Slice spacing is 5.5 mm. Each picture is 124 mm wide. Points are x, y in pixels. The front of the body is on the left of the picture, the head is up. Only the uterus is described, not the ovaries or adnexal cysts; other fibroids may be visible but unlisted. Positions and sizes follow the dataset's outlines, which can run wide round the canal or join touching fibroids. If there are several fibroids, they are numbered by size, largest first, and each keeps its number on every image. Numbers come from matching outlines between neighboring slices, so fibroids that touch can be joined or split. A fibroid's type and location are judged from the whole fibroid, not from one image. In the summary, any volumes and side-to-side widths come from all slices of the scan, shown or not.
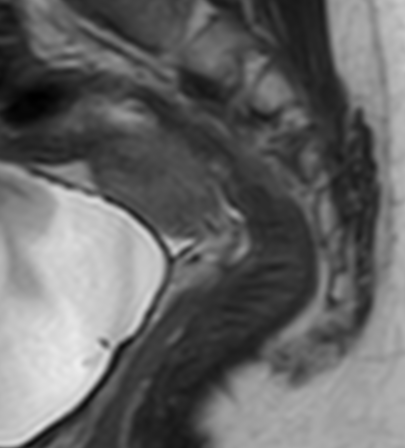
MRI of the female pelvis: 9 sagittal T2 slices, from the patient's left to right.
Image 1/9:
This image runs through the left lateral part of the uterus.
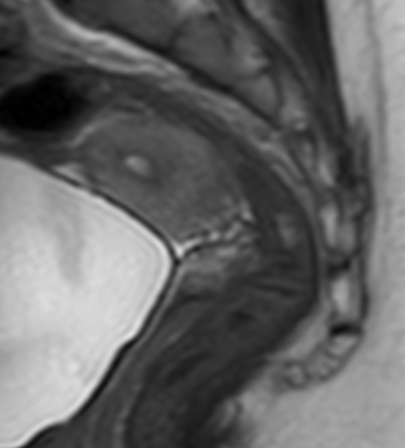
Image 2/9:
The slice passes through the edge of the endometrial canal.
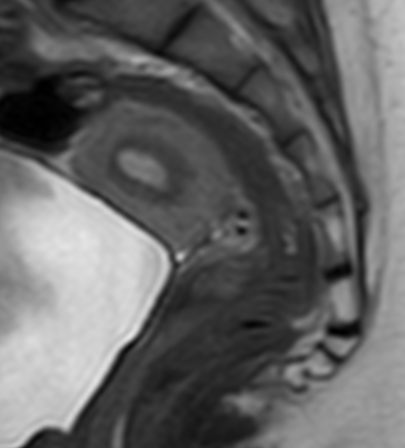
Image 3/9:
The slice passes through the body of the uterus and its endometrium.
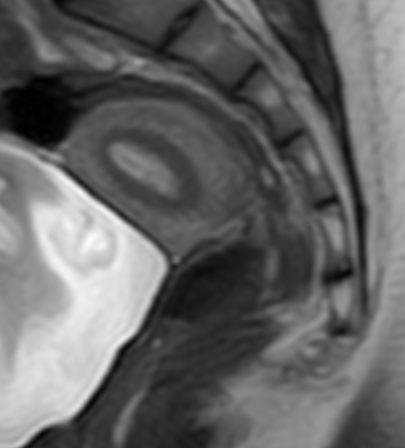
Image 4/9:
Level: through the endometrial canal.
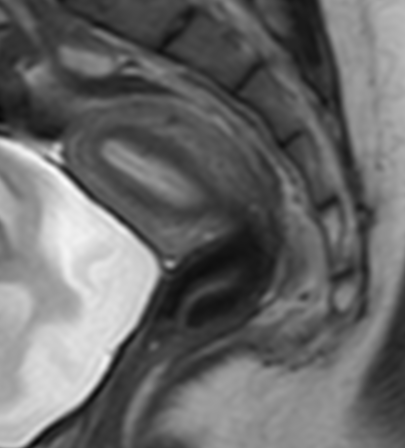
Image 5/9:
The slice passes along the endocervical canal and up the endometrial canal. There is a 4 x 4 mm intramural myoma in the posterior uterine body at (171, 119). The endometrium is about 8 mm thick on this image.
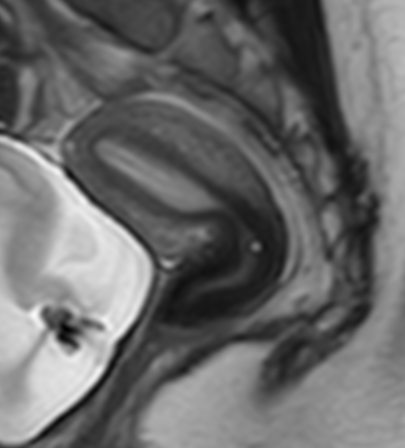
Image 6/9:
The plane lies along the endocervical canal and up the endometrial canal. A 4 mm nabothian cyst is seen.
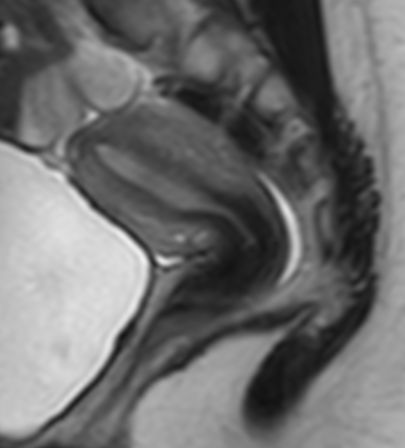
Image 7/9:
The slice passes through the endometrial canal. Endometrial thickness is about 6 mm here.
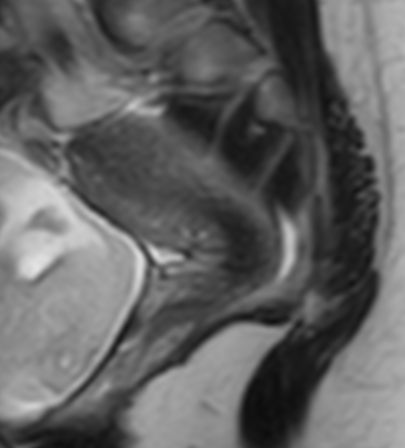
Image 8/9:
The slice passes through the right lateral part of the uterus, away from the endometrium.
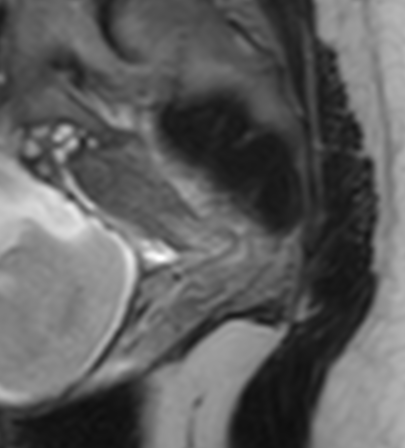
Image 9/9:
The plane lies through the right lateral part of the uterus, away from the endometrium.
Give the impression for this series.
The uterus lies anteverted. Uterine size with any fibroids: about 8.0 x 5.6 x 5.0 cm, 80 mL. A single myoma is recorded. The myoma (image 5): 4 x 4 mm, intramural, in the posterior uterine body. One nabothian cyst of 4 mm. Pathology after surgery confirmed uterine fibroids.